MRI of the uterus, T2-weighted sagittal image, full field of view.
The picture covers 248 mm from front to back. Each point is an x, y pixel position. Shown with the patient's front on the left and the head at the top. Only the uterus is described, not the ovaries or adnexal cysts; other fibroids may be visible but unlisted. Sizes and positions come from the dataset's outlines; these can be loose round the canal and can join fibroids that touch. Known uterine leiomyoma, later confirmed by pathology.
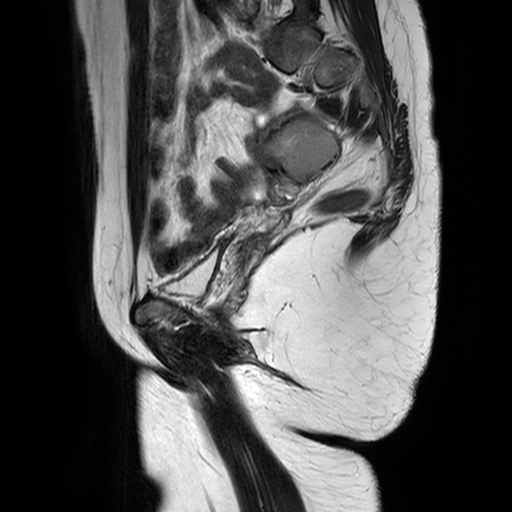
This image runs through fibroid tissue at the edge of the uterus. A 38 x 32 mm fibroid is seen.
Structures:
- Fibroid: (302, 147)